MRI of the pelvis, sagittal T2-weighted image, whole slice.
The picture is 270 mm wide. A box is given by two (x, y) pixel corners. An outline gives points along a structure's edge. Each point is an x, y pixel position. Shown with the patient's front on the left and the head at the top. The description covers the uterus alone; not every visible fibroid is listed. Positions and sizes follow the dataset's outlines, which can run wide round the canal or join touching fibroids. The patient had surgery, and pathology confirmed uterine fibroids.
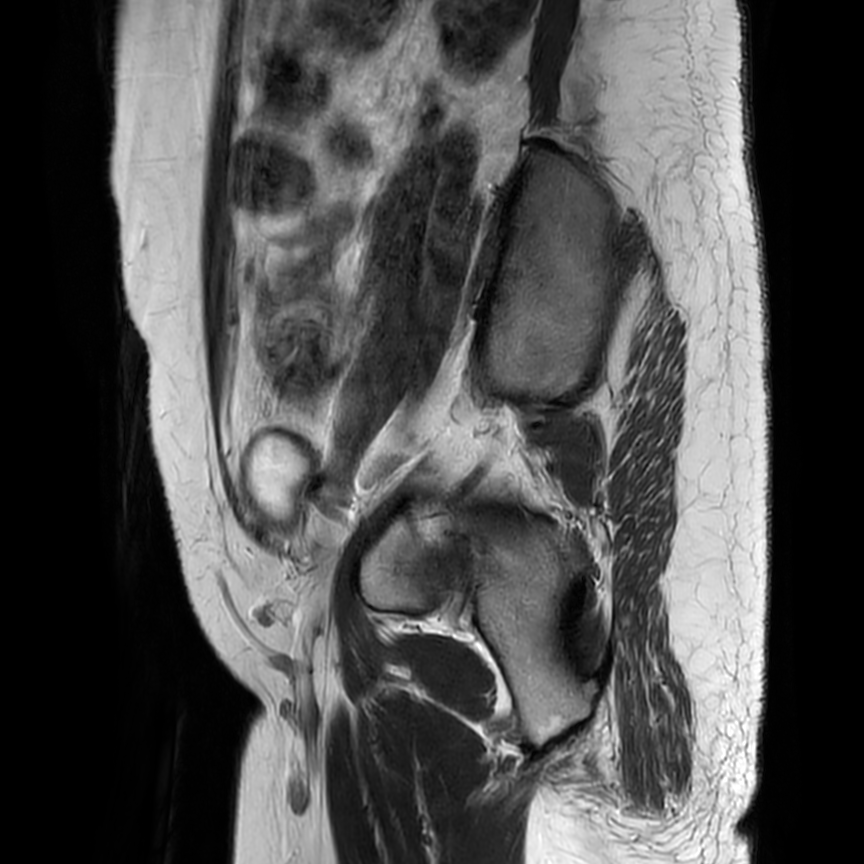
Level: through the lateral part of the uterus.
The uterus occupies outline (289, 280) (333, 284) (359, 306) (354, 353) (319, 416) (282, 397) (250, 339) (251, 304) (268, 286).